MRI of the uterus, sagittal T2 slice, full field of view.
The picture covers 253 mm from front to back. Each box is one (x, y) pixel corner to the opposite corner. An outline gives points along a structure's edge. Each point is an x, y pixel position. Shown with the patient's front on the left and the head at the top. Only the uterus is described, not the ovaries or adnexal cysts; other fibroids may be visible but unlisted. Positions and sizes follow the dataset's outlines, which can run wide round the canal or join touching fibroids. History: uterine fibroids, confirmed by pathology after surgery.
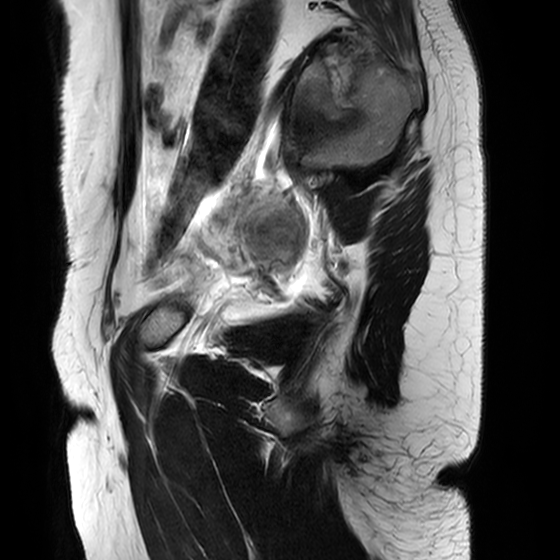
The slice passes through the lateral part of the uterus. An intramural fibroid measures 19 x 18 mm. It is larger on neighboring slices. On T2 it is hypointense relative to the myometrium.
[{"name": "uterus", "at": "outline 245,182 277,185 305,210 304,249 281,276 237,277 203,248 205,220 226,193"}, {"name": "fibroid", "at": "outline 276,210 288,210 295,218 295,238 287,246 266,242 258,234 258,225 262,218"}]